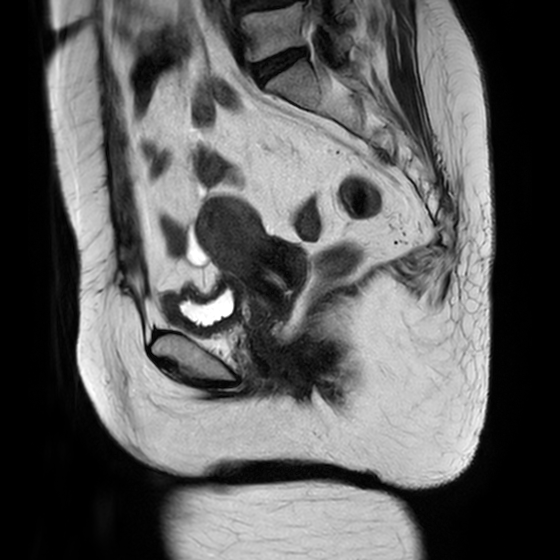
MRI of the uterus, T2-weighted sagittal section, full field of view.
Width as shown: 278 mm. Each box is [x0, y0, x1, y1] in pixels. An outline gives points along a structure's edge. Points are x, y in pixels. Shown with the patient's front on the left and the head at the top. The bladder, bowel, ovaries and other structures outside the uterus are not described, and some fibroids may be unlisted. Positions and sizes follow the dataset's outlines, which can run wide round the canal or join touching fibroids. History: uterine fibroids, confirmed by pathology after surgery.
The plane lies through the cervix and its canal but beside the endometrium.
[{"name": "whole uterus", "at": "box [195, 196, 307, 317]"}, {"name": "endocervical canal", "at": "outline 262,266 274,273 291,291 291,293 286,295 277,285 266,279 262,271"}]